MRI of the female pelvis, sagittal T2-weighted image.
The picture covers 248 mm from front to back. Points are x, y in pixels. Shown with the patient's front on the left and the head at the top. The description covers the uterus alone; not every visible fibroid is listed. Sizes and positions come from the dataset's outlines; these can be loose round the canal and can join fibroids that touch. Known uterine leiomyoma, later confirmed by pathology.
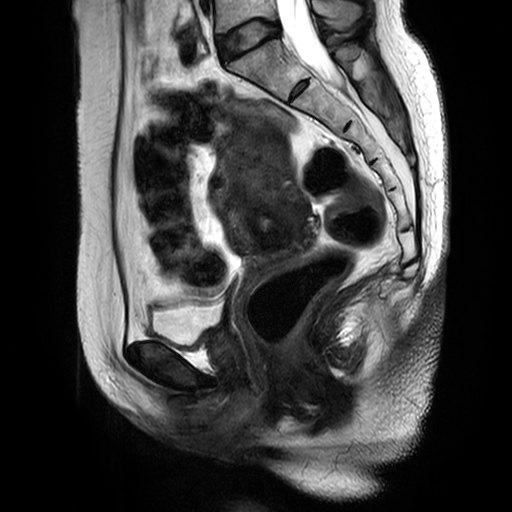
Level: through the isthmus, with most of the endometrium out of plane. At least three fibroids are seen. Fibroid 1: 30 x 12 mm. Fibroid 2: 11 x 9 mm, intramural/subserosal, T2 hypointense to the myometrium. Fibroid 3: 9 x 8 mm.
The myometrium is seen at (259, 176).
The canal at the isthmus is seen at (266, 224).
Fibroid 1 is seen at (263, 131).
Fibroid 2: (301, 206).
Fibroid 3 lies at (216, 180).